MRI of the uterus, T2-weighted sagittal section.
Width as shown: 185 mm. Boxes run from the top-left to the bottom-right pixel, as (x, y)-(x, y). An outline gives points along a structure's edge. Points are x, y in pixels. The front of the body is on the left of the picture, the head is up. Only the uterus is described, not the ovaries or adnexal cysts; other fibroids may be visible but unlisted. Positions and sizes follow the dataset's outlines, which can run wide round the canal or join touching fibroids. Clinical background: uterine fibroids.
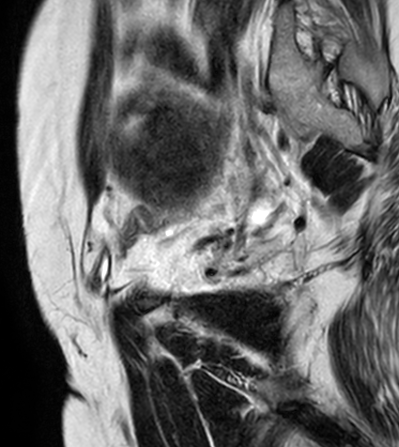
Level: through the lateral part of the uterus. There is a 45 x 29 mm fibroid. This slice cuts it off-center.
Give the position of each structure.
The uterus with any fibroids occupies outline (151, 87) (181, 89) (230, 121) (217, 183) (209, 195) (193, 202) (140, 201) (116, 182) (109, 169) (108, 129) (116, 106) (132, 91).
Fibroid: outline (158, 110) (173, 112) (187, 126) (201, 157) (203, 180) (193, 193) (167, 186) (125, 138) (127, 122).